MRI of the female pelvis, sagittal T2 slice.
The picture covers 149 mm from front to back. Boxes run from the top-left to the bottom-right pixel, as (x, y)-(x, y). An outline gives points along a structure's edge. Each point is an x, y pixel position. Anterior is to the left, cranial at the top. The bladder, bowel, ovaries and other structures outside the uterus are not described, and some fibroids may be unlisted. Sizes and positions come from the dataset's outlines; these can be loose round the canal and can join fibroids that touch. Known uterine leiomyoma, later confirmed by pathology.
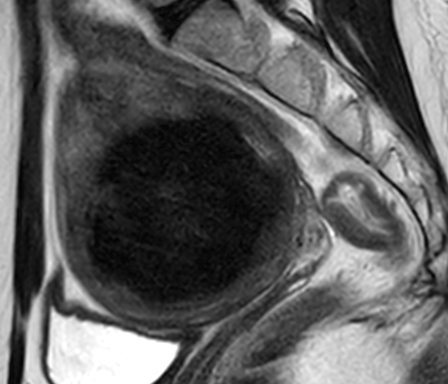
The plane lies through the lateral part of the uterus, away from the endometrium. A myoma measures 7.0 x 6.2 cm. It is T2 hypointense to the myometrium.
[{"name": "whole uterus", "at": "box (54, 47)-(311, 333)"}, {"name": "myoma", "at": "box (87, 114)-(290, 303)"}]